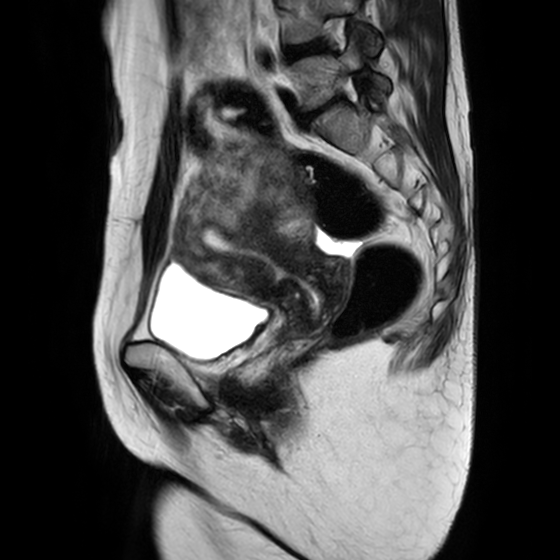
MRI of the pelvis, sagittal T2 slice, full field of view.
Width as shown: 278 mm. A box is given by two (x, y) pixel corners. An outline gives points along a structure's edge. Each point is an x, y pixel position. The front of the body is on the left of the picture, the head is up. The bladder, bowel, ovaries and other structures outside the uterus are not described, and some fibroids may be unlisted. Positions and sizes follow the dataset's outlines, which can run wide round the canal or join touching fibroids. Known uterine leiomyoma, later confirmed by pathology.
The plane lies along the endocervical canal and up the endometrial canal. At least three myomas are seen. Myoma 1: 2.1 x 1.8 cm, intramural, in the posterior body, T2 hypointense to the myometrium. Myoma 2: 2.4 x 1.4 cm, intramural, at the posterior fundus, T2 isointense to the myometrium. Myoma 3: 1.5 x 1.4 cm, in the posterior uterine body, T2 isointense to the myometrium. The endometrium is about 7 mm thick on this image.
The uterus with any fibroids occupies box (174, 145)-(343, 331).
The endometrial and endocervical canal lies at outline (210, 227) (216, 229) (226, 243) (252, 249) (270, 257) (279, 268) (318, 290) (322, 294) (319, 316) (316, 318) (313, 316) (308, 294) (297, 280) (287, 276) (277, 279) (272, 266) (255, 256) (214, 248) (207, 244) (203, 233).
Myoma 1 is seen at box (241, 199)-(279, 232).
Myoma 2: box (200, 169)-(241, 204).
Myoma 3 is seen at box (265, 159)-(291, 188).